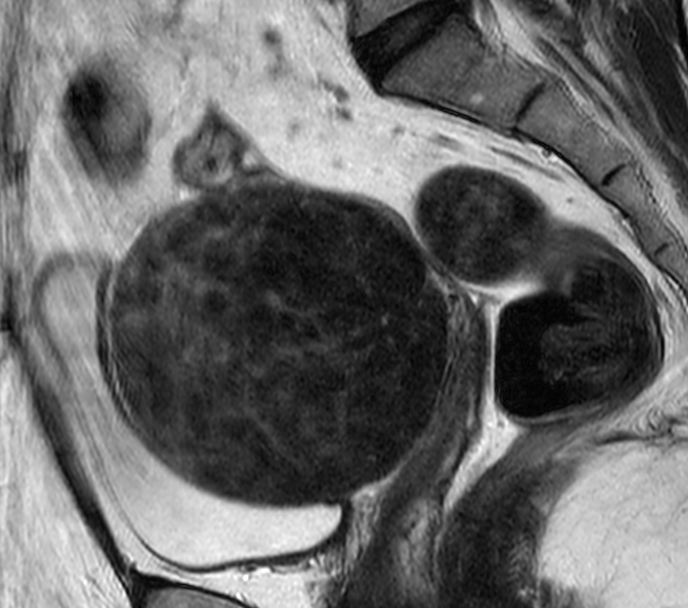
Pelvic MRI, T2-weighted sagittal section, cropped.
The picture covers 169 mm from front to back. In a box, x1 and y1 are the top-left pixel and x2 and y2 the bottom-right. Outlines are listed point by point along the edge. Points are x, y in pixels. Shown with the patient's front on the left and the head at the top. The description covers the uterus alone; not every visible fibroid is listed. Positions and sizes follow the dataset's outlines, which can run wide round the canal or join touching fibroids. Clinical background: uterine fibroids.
The plane lies through the lateral part of the uterus. An 86 x 80 mm fibroid is seen. It is T2 hypointense to the myometrium.